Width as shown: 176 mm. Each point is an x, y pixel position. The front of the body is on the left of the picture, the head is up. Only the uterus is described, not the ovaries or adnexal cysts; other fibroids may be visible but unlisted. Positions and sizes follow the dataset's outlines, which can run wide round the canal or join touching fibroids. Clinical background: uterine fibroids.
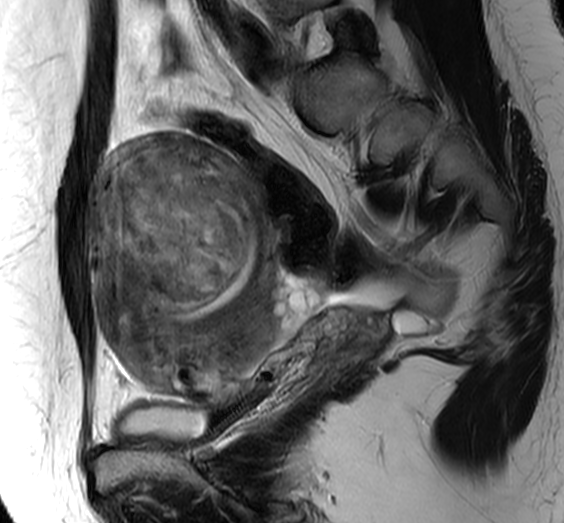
MRI of the female pelvis, T2-weighted sagittal image.
The slice passes through the body of the uterus and its endometrium. There is a 53 x 46 mm transmural (submucosal/subserosal) myoma. It takes up nearly the full thickness of the myometrium, from endometrium to serosa.
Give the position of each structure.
Myometrium: (204, 356).
The endometrium lies at (241, 279).
The myoma lies at (173, 226).